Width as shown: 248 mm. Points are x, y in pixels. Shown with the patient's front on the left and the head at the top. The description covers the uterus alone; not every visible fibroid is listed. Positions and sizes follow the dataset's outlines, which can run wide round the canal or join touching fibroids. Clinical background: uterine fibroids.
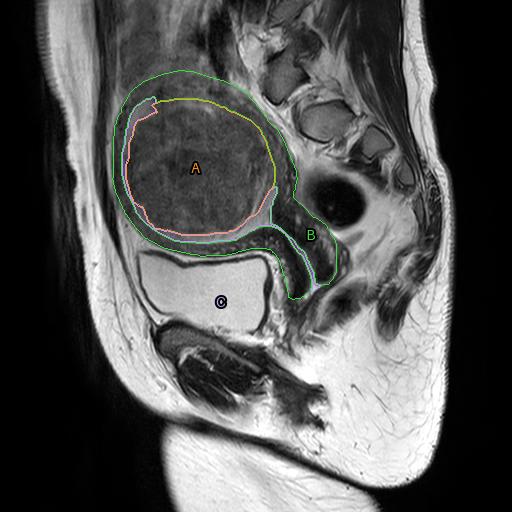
MRI of the uterus, T2-weighted sagittal image, with some structures outlined and lettered.
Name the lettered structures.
A: fibroid
B: myometrium and cervical stroma
C: endometrial and endocervical canal
The slice passes along the endocervical canal and up the endometrial canal. A 74 x 68 mm transmural (submucosal/subserosal) fibroid is seen. It is about isointense to the myometrium on T2.